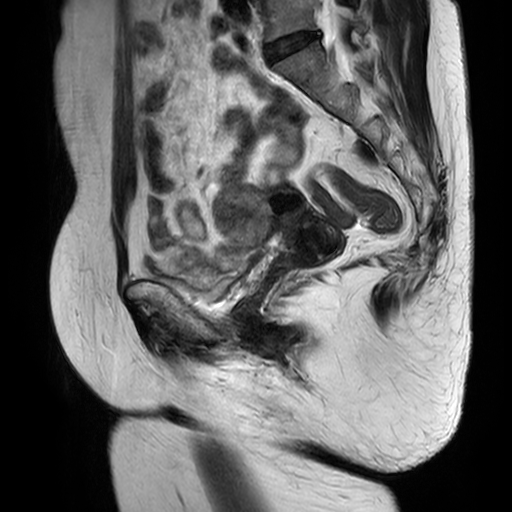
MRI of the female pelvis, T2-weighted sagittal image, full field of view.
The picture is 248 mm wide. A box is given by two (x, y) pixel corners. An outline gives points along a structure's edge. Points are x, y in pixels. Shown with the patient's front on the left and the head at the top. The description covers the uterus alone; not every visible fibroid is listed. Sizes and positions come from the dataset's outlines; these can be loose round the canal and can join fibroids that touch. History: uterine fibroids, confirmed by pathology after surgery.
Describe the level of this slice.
This image runs through the endocervical canal, with the endometrium out of plane.
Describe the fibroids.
There is a 16 x 12 mm intramural fibroid at (280, 202). It is hypointense to the myometrium on T2.
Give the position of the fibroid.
Box (269, 193)-(301, 214).
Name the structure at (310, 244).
Endocervical canal.